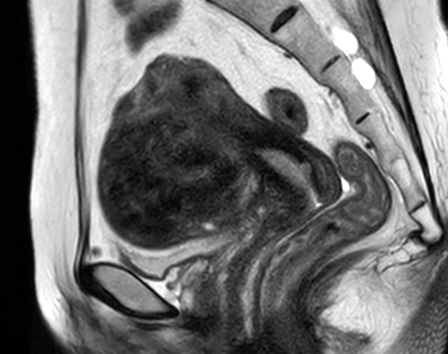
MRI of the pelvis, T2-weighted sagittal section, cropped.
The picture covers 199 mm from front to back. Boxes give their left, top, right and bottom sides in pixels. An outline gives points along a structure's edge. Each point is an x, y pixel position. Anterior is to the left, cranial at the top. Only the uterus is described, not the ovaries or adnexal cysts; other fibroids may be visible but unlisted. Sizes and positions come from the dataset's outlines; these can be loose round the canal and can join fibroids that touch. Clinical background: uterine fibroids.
The slice passes through the endocervical canal, with the endometrium out of plane. At least three myomas are seen. Myoma 1: 60 x 42 mm. Myoma 2: 12 x 9 mm, intramural, T2 hypointense to the myometrium. Myoma 3: 13 x 8 mm, intramural/subserosal, T2 isointense to the myometrium. This slice cuts myoma 1 off-center. A 6 mm nabothian cyst is seen.
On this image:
- Uterus with any fibroids: outline (159, 58) (193, 59) (211, 69) (247, 106) (322, 155) (337, 173) (339, 194) (283, 231) (266, 227) (262, 208) (235, 227) (214, 229) (168, 248) (143, 247) (117, 235) (96, 199) (100, 152) (120, 97)
- Endocervical canal: outline (259, 149) (276, 149) (296, 161) (300, 165) (300, 171) (304, 175) (308, 175) (312, 182) (317, 195) (317, 205) (311, 207) (304, 192) (288, 180) (261, 154) (255, 152)
- Myoma 1: outline (183, 143) (214, 146) (237, 165) (230, 207) (192, 235) (165, 241) (133, 236) (112, 213) (106, 192) (110, 177) (134, 158)
- Myoma 2: outline (196, 73) (204, 74) (207, 78) (207, 86) (198, 93) (189, 93) (184, 88) (182, 81) (187, 75)
- Myoma 3: box left=114, top=91, right=135, bottom=113
- Nabothian cyst: box left=301, top=162, right=310, bottom=174